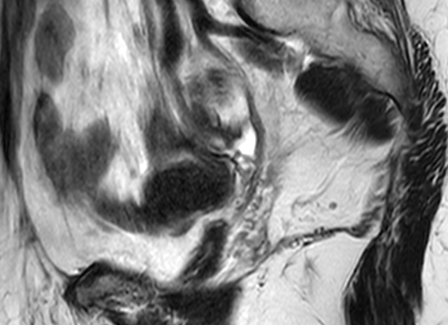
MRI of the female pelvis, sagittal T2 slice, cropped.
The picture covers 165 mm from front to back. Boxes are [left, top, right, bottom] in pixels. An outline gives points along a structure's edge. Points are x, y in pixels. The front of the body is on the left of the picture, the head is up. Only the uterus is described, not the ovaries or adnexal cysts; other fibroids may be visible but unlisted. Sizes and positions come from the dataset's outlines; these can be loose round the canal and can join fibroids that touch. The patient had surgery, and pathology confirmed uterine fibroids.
This image runs through the lateral part of the uterus, away from the endometrium.
[{"name": "uterus with any fibroids", "at": "box [142, 161, 227, 227]"}]